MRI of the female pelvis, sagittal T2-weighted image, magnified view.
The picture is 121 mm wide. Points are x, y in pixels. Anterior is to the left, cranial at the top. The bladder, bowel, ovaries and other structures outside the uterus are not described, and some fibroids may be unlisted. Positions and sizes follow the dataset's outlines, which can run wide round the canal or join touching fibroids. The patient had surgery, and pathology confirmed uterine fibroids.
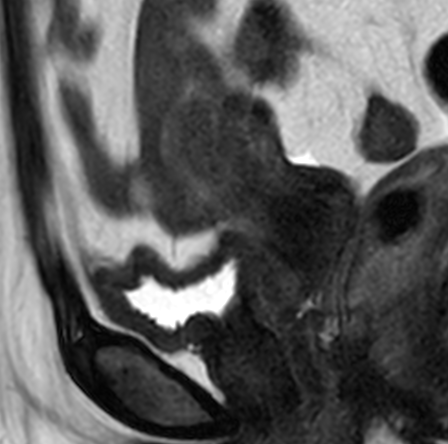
This image runs through the myometrium beside the endometrial canal. Two leiomyomas are recorded on this image. Leiomyoma 1: 8 x 7 mm, intramural/subserosal. Leiomyoma 2: 7 x 5 mm, intramural/subserosal. Leiomyoma 1 lies mostly within the myometrium and has a subserosal part.
The myometrium lies at (237, 169).
Leiomyoma 1 is seen at (236, 105).
Leiomyoma 2 is seen at (259, 109).